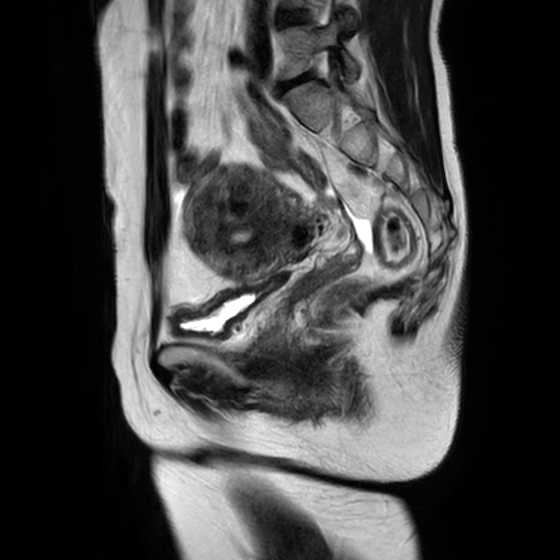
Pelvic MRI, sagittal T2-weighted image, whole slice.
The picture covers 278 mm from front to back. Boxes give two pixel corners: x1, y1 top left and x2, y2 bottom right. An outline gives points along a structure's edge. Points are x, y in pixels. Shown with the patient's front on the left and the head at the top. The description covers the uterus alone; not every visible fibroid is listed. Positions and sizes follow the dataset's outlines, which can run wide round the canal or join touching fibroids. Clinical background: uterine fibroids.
The plane lies through the body of the uterus and its endometrium. Two fibroids are recorded on this image. Fibroid 1: 13 x 9 mm, intramural, low in the anterior body, near the isthmus. Fibroid 2: 10 x 8 mm, intramural, in the posterior uterine body. Both are T2 hypointense to the myometrium. Fibroid 1 lies 18 mm from the endometrium.
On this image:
- Uterus with any fibroids: outline 224,166 267,173 299,196 310,224 307,251 255,282 219,276 185,242 189,193 207,172
- Endometrial canal: outline 242,228 254,228 253,238 245,244 234,245 230,239 231,233 234,230
- Fibroid 1: outline 300,224 306,230 308,238 301,249 296,249 293,247 291,232 293,227
- Fibroid 2: box x1=229 y1=201 x2=247 y2=218